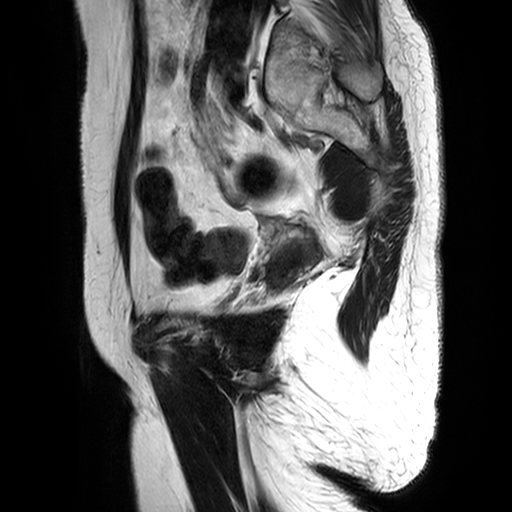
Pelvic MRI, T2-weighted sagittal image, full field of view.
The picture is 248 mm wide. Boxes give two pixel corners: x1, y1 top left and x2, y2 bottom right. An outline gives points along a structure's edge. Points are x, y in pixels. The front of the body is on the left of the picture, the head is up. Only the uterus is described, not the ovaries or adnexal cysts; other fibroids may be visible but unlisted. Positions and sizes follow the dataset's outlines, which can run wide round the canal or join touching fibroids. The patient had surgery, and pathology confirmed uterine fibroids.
The slice passes through the cervix, with little or none of the uterine body in plane.
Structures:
- Cervix: box x1=266 y1=239 x2=319 y2=287